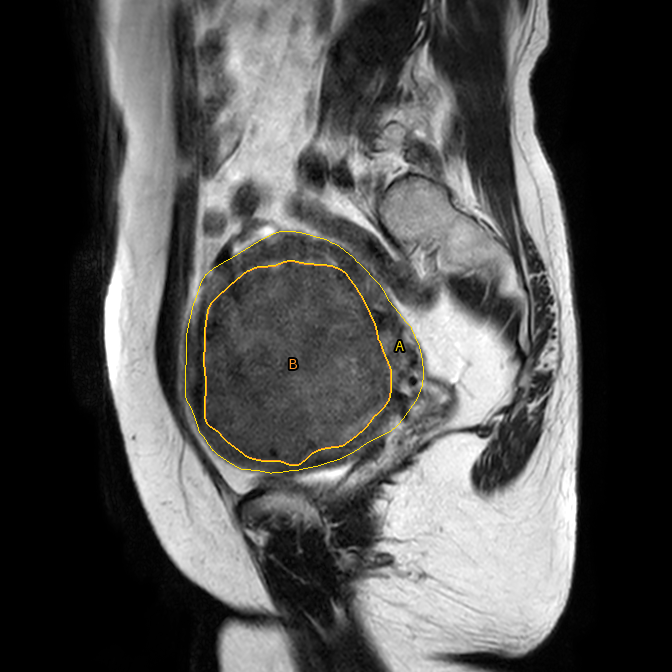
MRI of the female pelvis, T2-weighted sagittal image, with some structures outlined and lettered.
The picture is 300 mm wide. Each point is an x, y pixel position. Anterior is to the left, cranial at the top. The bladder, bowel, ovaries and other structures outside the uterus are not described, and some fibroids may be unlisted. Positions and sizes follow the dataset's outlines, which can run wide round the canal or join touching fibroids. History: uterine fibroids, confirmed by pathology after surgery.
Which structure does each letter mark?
A: myometrium
B: fibroid
Level: through the lateral part of the uterus, away from the endometrium. There is a 9.3 x 9.0 cm fibroid. It is T2 isointense to the myometrium.